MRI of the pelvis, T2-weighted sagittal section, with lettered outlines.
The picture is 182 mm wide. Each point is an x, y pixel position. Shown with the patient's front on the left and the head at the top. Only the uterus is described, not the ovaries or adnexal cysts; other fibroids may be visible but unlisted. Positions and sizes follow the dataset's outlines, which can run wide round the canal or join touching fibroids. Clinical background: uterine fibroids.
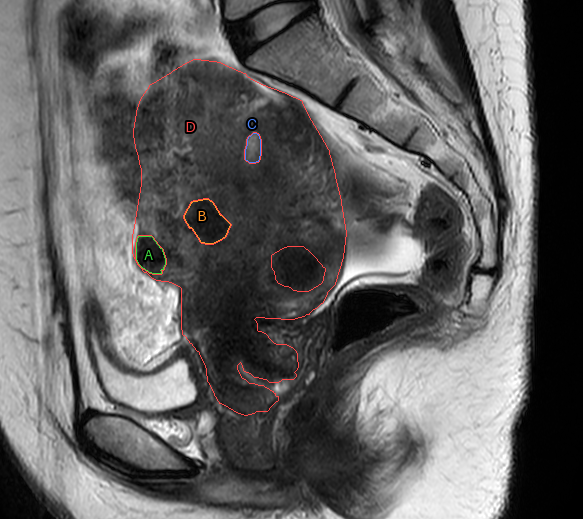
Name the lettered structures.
A: myoma 3
B: myoma 2
C: endometrium
D: myometrium and cervical stroma
Level: through the endocervical canal and the edge of the endometrial canal. Three myomas are recorded on this image. Myoma 1 at (296, 267): 18 x 14 mm, in the posterior body. Myoma 2 at (202, 216): 15 x 11 mm, intramural, in the anterior body. Myoma 3 at (149, 255): 14 x 9 mm, intramural/subserosal, low in the anterior body, near the isthmus. All are hypointense to the myometrium on T2. Myoma 1 is larger on neighboring slices.